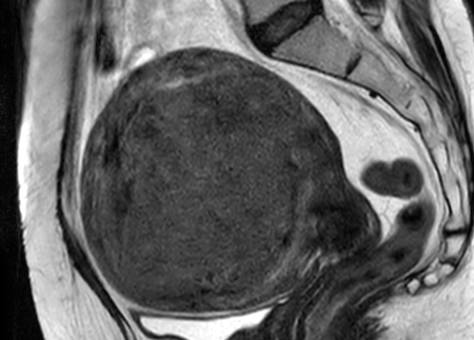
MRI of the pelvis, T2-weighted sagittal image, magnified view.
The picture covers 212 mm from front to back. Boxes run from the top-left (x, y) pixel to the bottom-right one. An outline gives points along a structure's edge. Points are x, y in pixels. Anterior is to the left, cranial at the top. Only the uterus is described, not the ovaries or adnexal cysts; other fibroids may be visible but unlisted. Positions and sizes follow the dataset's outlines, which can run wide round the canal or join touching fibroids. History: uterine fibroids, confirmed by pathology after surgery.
Level: through the lateral part of the uterus. A leiomyoma measures 98 x 94 mm. It is T2 isointense to the myometrium.
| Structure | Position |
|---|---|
| uterus | outline 192,50 231,52 284,80 319,112 339,143 344,174 374,213 377,235 370,250 323,258 283,291 239,309 148,307 124,297 107,281 92,252 81,205 87,139 114,92 134,71 162,56 |
| leiomyoma | outline 176,86 191,88 196,98 209,103 219,128 281,136 304,175 294,248 274,275 254,290 149,298 136,294 117,271 101,213 104,162 124,139 135,111 |